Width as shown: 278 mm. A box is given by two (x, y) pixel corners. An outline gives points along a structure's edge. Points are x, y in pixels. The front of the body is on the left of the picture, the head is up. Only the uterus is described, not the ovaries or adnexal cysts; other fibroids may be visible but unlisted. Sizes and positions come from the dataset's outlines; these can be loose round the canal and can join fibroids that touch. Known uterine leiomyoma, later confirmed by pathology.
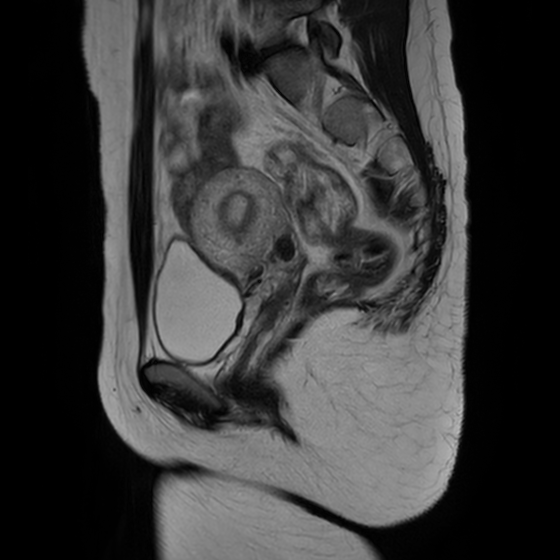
Pelvic MRI, sagittal T2-weighted image.
Level: through the endometrial canal. There is a 14 x 11 mm subserosal fibroid off the posterior isthmus. More than half of it projects beyond the myometrium. On T2 it is hypointense relative to the myometrium.
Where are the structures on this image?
The uterus occupies outline (238, 168) (258, 170) (279, 186) (288, 219) (285, 232) (293, 247) (290, 260) (281, 260) (270, 249) (251, 270) (232, 272) (210, 261) (197, 247) (190, 212) (196, 195) (215, 174).
The endometrial canal lies at outline (236, 194) (239, 194) (246, 199) (246, 207) (240, 224) (234, 226) (229, 221) (228, 204) (230, 198).
Fibroid: outline (285, 234) (289, 235) (293, 247) (292, 257) (288, 261) (281, 260) (273, 251) (276, 241).